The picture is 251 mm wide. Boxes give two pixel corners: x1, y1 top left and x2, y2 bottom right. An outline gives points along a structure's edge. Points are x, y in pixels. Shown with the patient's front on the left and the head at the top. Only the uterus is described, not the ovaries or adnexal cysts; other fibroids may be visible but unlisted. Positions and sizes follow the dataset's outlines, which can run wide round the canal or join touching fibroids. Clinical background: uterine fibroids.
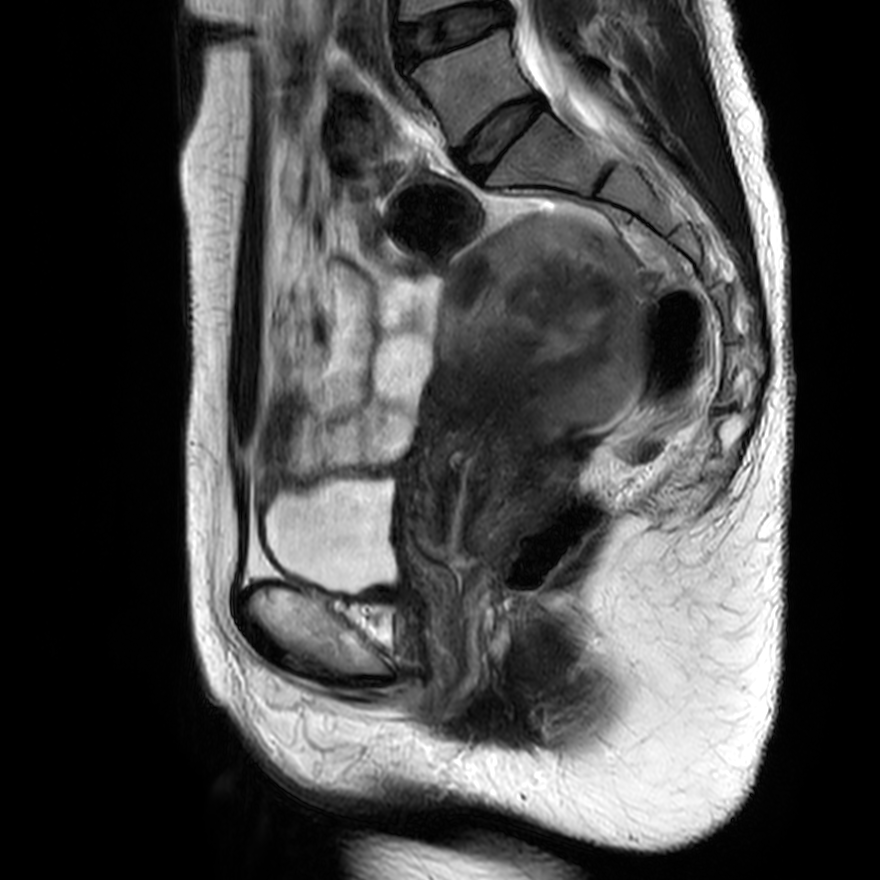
MRI of the pelvis, T2-weighted sagittal section, full field of view.
Findings: Level: through the endometrial and endocervical canals. The uterus is 107 x 64 mm on this image, fibroids included. Two fibroids are recorded on this image. Fibroid 1 at (552, 290): 32 x 23 mm, submucosal. Fibroid 2 at (476, 277): 17 x 12 mm. Both are hypointense to the myometrium on T2.
Impression: Multiple uterine fibroids, the largest 32 x 23 mm in this plane.